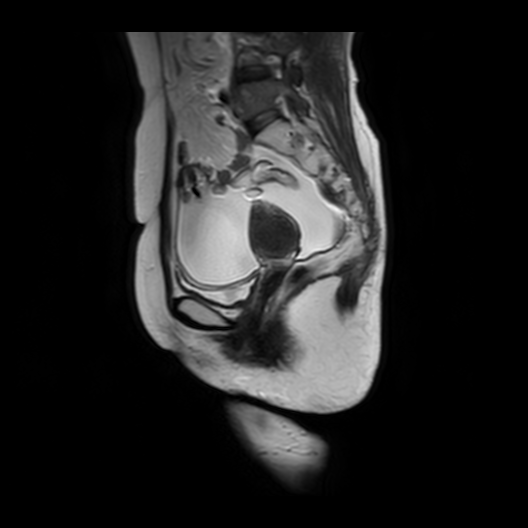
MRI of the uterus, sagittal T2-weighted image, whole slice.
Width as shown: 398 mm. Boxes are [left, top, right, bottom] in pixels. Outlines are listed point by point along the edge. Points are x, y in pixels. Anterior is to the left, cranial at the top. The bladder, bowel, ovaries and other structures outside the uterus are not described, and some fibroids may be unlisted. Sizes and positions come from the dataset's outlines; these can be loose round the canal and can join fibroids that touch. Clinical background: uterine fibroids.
The slice passes through the lateral part of the uterus, away from the endometrium. A 32 x 27 mm intramural fibroid is seen. It is T2 hypointense to the myometrium.
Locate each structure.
Uterus: box [250, 200, 298, 257].
The fibroid occupies box [255, 217, 295, 250].